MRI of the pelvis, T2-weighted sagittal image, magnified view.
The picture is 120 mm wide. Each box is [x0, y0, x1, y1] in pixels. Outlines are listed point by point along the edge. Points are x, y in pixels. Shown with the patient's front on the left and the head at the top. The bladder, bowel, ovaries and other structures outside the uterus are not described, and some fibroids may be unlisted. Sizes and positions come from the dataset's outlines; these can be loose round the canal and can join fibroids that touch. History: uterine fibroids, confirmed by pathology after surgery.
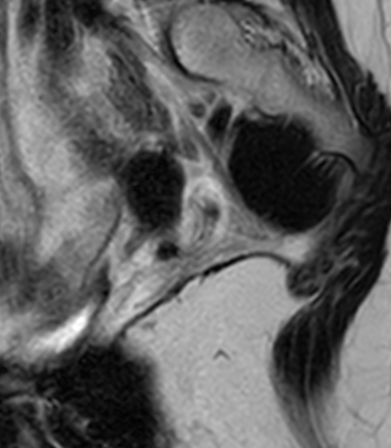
Findings: The slice passes through a fibroid, away from the endometrium. A 25 x 21 mm leiomyoma is seen. It is T2 hypointense to the myometrium.
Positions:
- Leiomyoma: outline 141,151 167,154 183,170 182,219 175,224 159,227 140,222 128,204 118,174
Impression: Uterine leiomyoma, 25 x 21 mm in this plane.